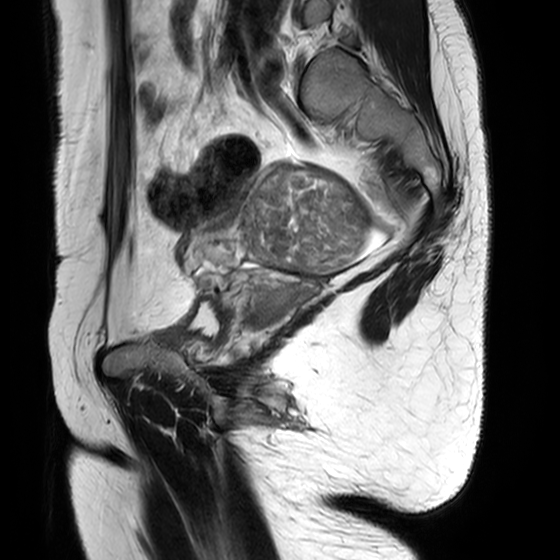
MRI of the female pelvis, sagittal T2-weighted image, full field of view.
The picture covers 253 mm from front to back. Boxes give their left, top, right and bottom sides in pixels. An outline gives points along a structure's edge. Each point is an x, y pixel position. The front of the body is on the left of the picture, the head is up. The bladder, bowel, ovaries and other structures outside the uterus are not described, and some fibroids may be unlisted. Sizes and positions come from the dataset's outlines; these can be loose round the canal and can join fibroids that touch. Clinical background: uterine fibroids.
This image runs through the lateral part of the uterus, away from the endometrium. A 59 x 50 mm myoma is seen. It is T2 isointense to the myometrium.
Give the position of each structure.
The whole uterus (part 1) lies at outline (291, 160) (326, 169) (354, 191) (367, 226) (351, 259) (323, 272) (249, 258) (194, 269) (177, 262) (174, 251) (184, 230) (227, 213) (261, 169).
The whole uterus (part 2) lies at outline (296, 281) (312, 285) (312, 292) (262, 329) (246, 328) (242, 319) (242, 308) (252, 288) (275, 288).
The myoma occupies outline (291, 160) (313, 163) (342, 178) (365, 211) (366, 232) (357, 253) (331, 270) (308, 271) (266, 261) (238, 235) (237, 216) (245, 200).